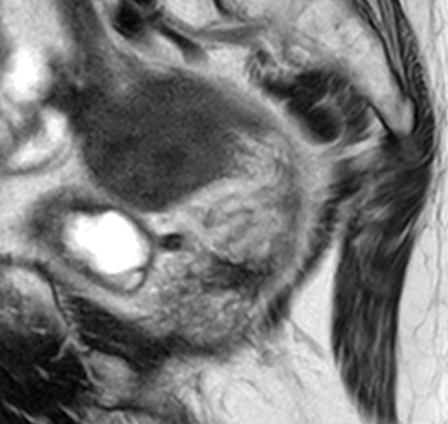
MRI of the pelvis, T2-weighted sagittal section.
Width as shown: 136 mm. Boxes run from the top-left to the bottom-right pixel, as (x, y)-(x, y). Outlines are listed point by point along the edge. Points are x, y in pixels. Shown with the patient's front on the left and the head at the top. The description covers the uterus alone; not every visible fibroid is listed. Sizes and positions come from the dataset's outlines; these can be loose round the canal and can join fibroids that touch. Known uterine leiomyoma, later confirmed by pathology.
The slice passes through the lateral part of the uterus, away from the endometrium. A 9 x 6 mm fibroid is seen at (170, 160).